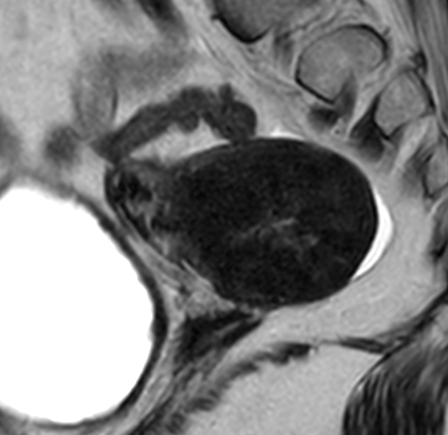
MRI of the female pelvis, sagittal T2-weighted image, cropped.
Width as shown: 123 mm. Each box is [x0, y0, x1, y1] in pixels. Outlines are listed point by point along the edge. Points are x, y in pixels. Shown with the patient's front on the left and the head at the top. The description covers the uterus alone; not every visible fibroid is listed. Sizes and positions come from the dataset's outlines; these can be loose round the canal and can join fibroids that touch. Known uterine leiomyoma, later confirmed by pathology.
Level: through the lateral part of the uterus. Two myomas are recorded on this image. Myoma 1: 5.9 x 4.8 cm. Myoma 2: 1.2 x 0.9 cm. Both are hypointense to the myometrium on T2.
The uterus with any fibroids lies at outline 249,139 317,144 366,173 375,238 348,285 294,307 244,308 186,262 150,245 112,204 107,184 119,166 182,166.
Myoma 1 occupies outline 249,139 317,144 366,173 375,238 348,285 294,307 244,308 172,251 181,166.
Myoma 2 is seen at box [112, 171, 152, 203].